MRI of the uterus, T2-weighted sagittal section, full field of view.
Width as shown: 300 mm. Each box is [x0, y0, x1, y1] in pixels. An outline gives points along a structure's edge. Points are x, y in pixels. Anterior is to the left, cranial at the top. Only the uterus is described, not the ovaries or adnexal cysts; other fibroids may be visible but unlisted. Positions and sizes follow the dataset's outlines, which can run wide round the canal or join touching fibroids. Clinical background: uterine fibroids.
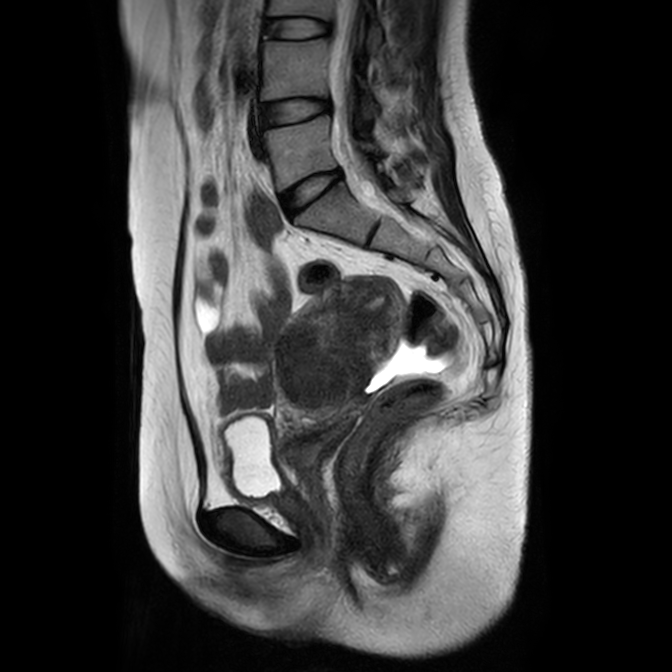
Level: through the myometrium, at the margin of the endometrial canal. A 44 x 38 mm intramural/subserosal fibroid is seen. It is hypointense to the myometrium on T2.
The uterus is seen at outline 349,275 376,276 397,287 403,309 397,350 370,376 360,409 329,418 289,416 275,391 277,343 307,300.
The endometrial canal lies at box [366, 299, 384, 307].
The fibroid occupies outline 300,323 316,327 322,347 351,349 369,359 368,378 346,401 303,408 284,392 276,346 288,326.